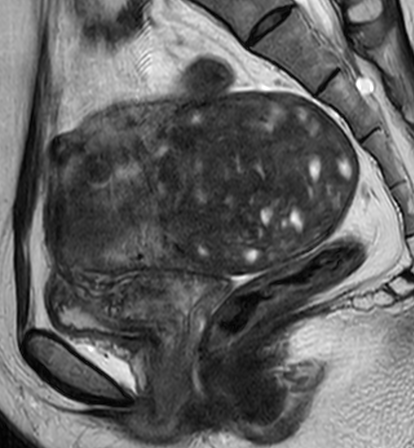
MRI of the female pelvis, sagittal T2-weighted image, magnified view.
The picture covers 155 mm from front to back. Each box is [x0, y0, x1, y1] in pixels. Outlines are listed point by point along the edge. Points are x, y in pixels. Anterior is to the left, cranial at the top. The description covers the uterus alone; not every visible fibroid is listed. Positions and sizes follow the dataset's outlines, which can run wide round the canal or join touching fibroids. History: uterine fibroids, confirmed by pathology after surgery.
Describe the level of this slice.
The plane lies through the myometrium, at the margin of the endometrial canal.
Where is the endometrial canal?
Box [116, 162, 137, 176].
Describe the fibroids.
Two leiomyomas are recorded on this image. Leiomyoma 1 at (250, 181): 7.7 x 7.0 cm, subserosal. Leiomyoma 2 at (98, 171): 1.1 x 1.0 cm, intramural, T2 hypointense to the myometrium. More than half of leiomyoma 1 projects beyond the myometrium.